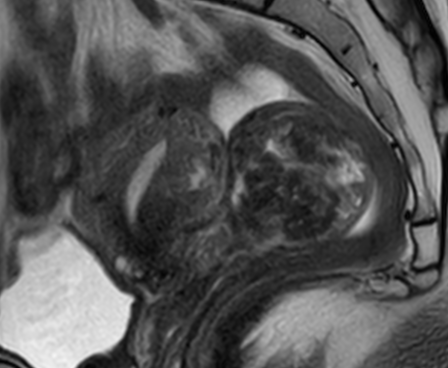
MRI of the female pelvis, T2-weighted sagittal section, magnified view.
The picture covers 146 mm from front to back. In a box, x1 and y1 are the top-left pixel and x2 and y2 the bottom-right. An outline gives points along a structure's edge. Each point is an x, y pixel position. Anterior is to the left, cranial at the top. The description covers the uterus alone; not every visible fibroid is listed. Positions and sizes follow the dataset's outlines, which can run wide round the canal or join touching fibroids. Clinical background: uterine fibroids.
Findings: The slice passes through the endometrial canal. There is a 5.1 x 4.7 cm subserosal fibroid off the posterior body and fundus. It is mostly exophytic. It is heterogeneous on T2, with areas of lower and higher signal. Endometrial thickness is about 5 mm here.
Impression: Subserosal uterine fibroid, 5.1 x 4.7 cm in this plane.